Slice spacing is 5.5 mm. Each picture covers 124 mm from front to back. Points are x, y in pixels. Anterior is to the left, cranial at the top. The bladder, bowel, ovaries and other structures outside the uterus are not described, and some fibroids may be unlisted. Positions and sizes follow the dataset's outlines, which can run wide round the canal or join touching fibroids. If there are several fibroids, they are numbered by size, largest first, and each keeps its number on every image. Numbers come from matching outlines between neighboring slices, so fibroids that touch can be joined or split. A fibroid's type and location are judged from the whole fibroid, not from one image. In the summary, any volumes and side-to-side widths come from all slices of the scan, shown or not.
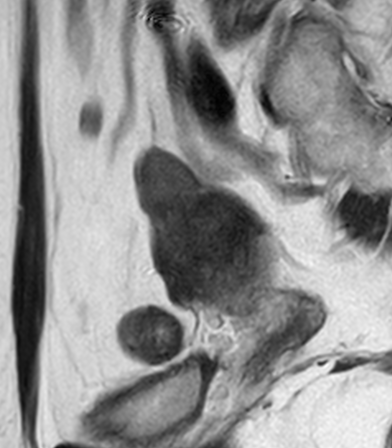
MRI of the uterus: 8 sagittal T2 slices, from the patient's left to right.
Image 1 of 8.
The plane lies through the left lateral part of the uterus, away from the endometrium.
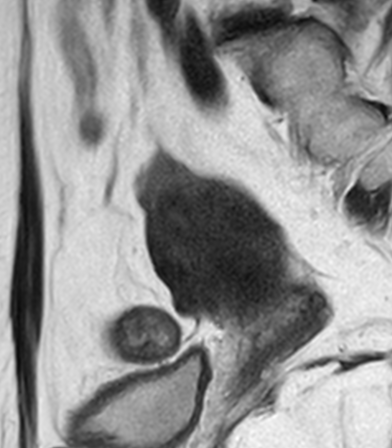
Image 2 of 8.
Level: through the left lateral part of the uterus, away from the endometrium.
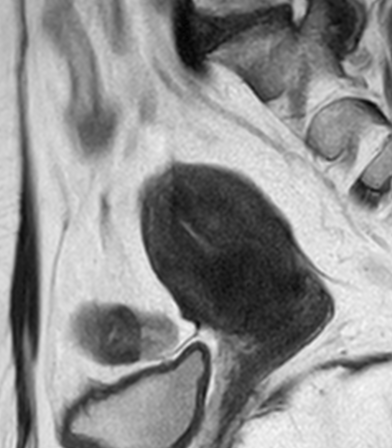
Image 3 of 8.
Level: through the edge of the endometrial canal. At least one fibroid is seen. Fibroid 1 at (229, 277): 26 x 23 mm, T2 hypointense to the myometrium.
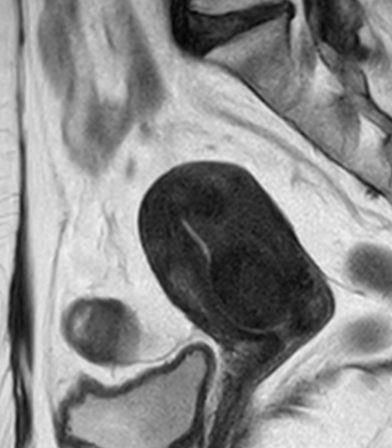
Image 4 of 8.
Level: along the endocervical canal and up the endometrial canal. At least two fibroids are seen. Fibroid 1 at (247, 285): 33 x 24 mm, submucosal. Fibroid 2 at (208, 201): 12 x 9 mm, intramural, at the posterior fundus. Both are T2 hypointense to the myometrium.
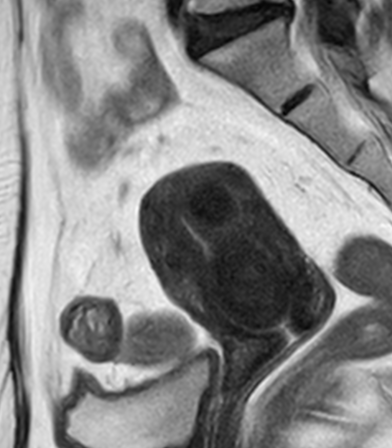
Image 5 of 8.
Level: through the endocervical canal and the edge of the endometrial canal. This slice shows at least three fibroids. Fibroid 1 at (246, 283): 29 x 24 mm, T2 hypointense to the myometrium. Fibroid 2 at (211, 203): 16 x 13 mm, intramural, in the posterior fundus, T2 hypointense to the myometrium. Fibroid 3 at (178, 257): 8 x 8 mm, intramural, in the anterior uterine body.
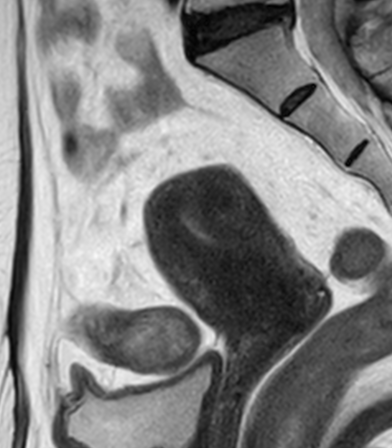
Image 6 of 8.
The plane lies through the endometrial canal. At least two fibroids are seen. Fibroid 1 at (239, 283): 32 x 21 mm, T2 hypointense to the myometrium. Fibroid 2 at (219, 198): 7 x 6 mm, in the posterior fundus.
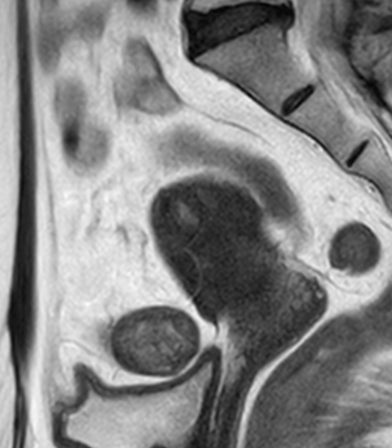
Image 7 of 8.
This image runs through the myometrium, at the margin of the endometrial canal.
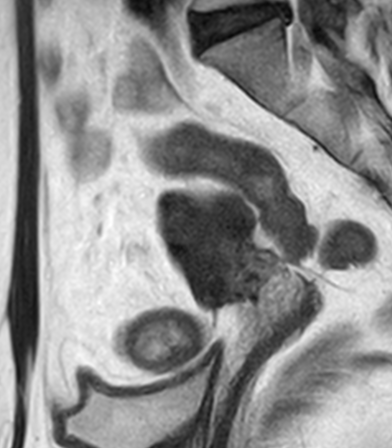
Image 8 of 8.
Level: through the right lateral part of the uterus.
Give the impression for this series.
Uterine size with any fibroids: about 71 x 50 x 44 mm, 80 mL. There are at least three fibroids. Fibroid 1, the largest (image 4): 33 x 24 x 22 mm, submucosal, T2 hypointense to the myometrium. Fibroid 2 (image 5): 16 x 13 mm, intramural, in the posterior fundus, T2 hypointense to the myometrium. Fibroid 3 (image 5): 8 x 8 mm, intramural, in the anterior body. The fibroids together take up about 13 mL.